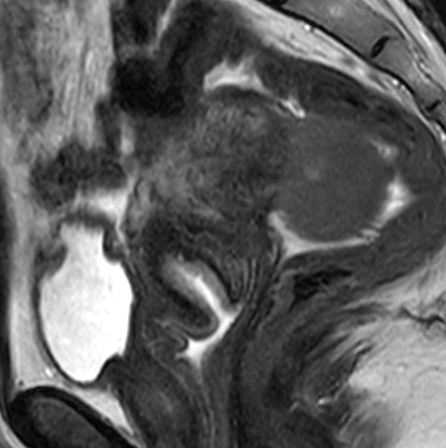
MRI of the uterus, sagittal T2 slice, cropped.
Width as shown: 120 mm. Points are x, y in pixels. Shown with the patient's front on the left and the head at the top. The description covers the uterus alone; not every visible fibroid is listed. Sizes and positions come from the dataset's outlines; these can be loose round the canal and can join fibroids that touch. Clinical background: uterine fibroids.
The slice passes through the cervix and its canal but beside the endometrium.
The myometrium is seen at (207, 184).
The endocervical canal is seen at (191, 277).